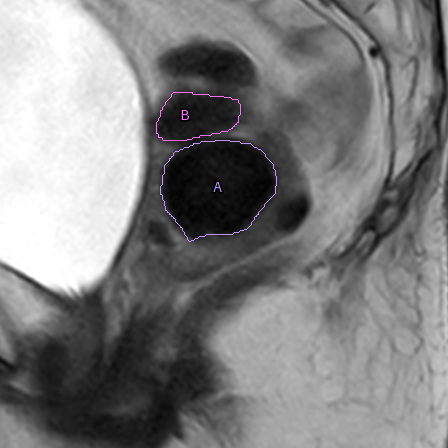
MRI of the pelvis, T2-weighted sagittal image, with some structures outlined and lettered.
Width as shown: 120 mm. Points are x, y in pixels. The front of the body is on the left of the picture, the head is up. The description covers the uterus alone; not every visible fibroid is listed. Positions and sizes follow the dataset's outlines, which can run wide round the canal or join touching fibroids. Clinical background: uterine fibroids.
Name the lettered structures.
A: fibroid 1
B: fibroid 2
The slice passes through the lateral part of the uterus. Four fibroids are recorded on this image. Fibroid 1 at (214, 188): 32 x 26 mm, intramural, T2 hypointense to the myometrium. Fibroid 2 at (184, 116): 24 x 15 mm, T2 hypointense to the myometrium. Fibroid 3 at (293, 212): 11 x 7 mm, intramural/subserosal, T2 hypointense to the myometrium. Fibroid 4 at (155, 230): 9 x 5 mm, intramural.